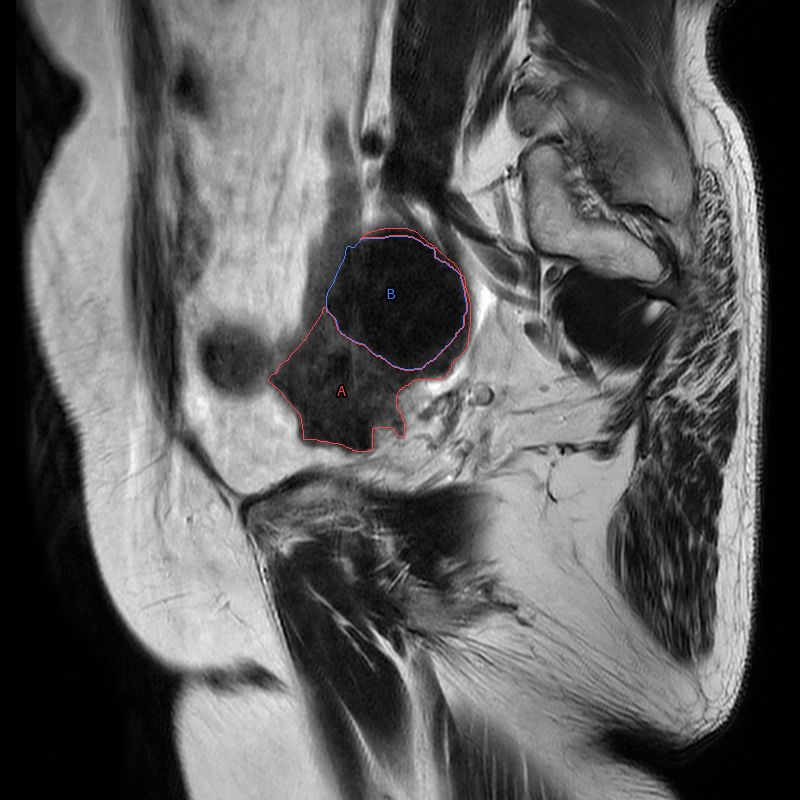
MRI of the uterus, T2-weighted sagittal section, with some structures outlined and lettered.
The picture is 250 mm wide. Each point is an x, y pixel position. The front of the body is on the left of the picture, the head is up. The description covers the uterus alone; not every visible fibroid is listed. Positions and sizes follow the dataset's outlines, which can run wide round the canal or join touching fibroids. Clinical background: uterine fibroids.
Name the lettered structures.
A: myometrium
B: fibroid
Level: through the lateral part of the uterus. An intramural/subserosal fibroid measures 45 x 42 mm. It is T2 hypointense to the myometrium.